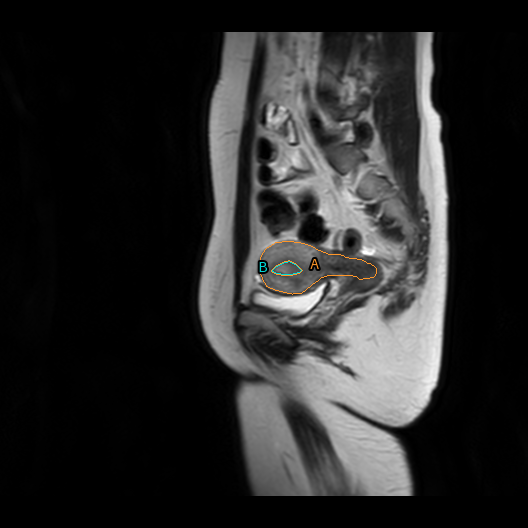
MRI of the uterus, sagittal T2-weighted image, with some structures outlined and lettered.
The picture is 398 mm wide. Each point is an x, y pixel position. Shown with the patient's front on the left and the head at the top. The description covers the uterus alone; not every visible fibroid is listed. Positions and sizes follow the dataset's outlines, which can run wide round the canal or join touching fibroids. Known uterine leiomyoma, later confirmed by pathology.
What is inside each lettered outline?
A: myometrium
B: endometrial canal
Level: through the body of the uterus and its endometrium.